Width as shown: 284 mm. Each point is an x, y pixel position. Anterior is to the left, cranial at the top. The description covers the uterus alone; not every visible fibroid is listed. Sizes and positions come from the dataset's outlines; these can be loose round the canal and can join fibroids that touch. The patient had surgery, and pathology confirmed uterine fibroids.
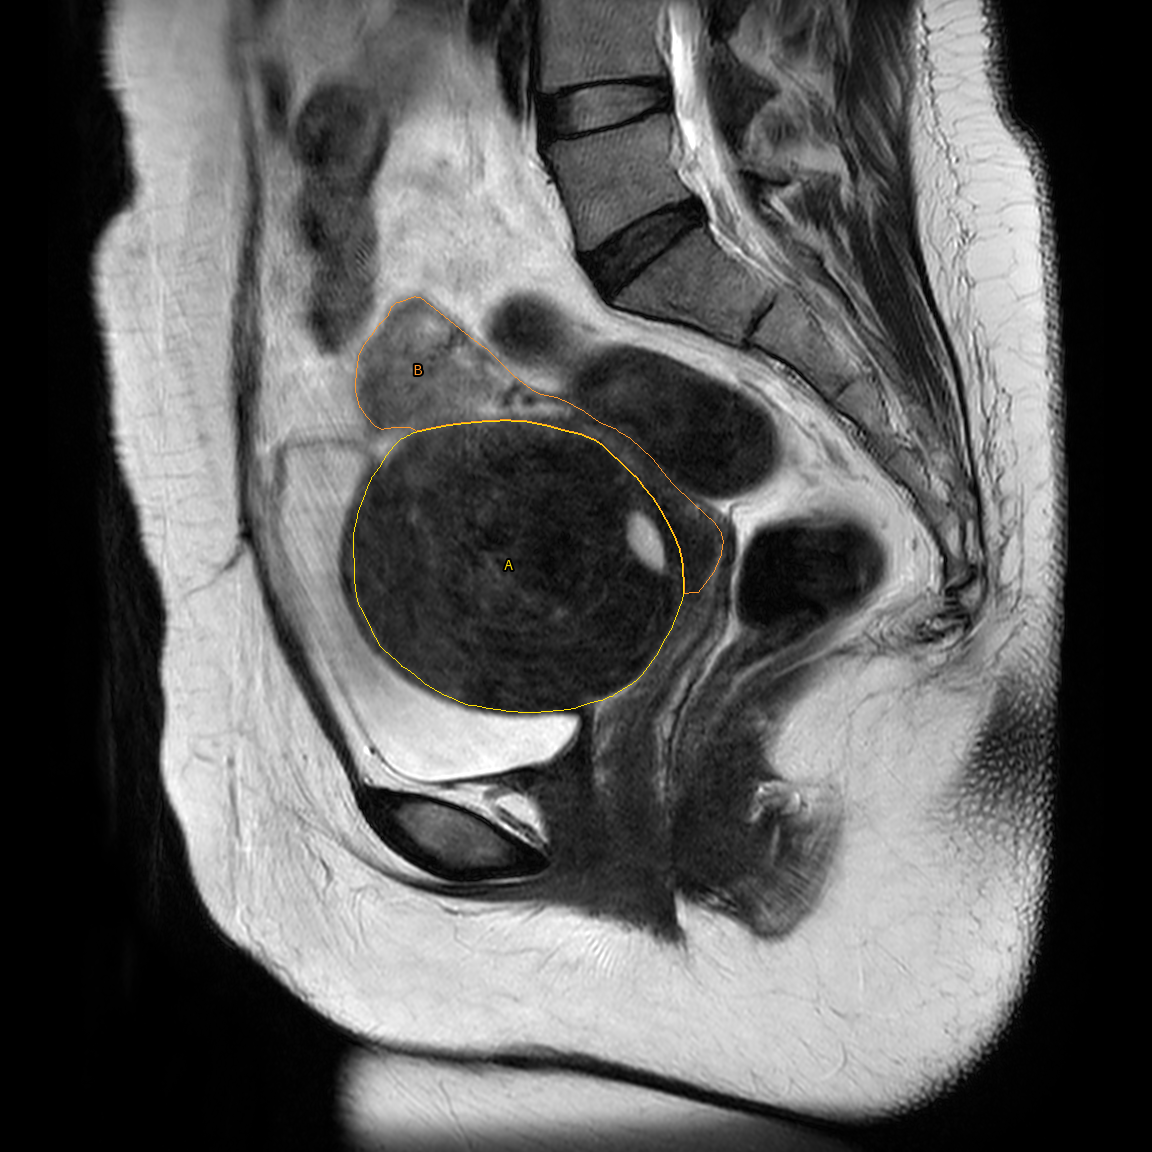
MRI of the pelvis, sagittal T2 slice, with some structures outlined and lettered.
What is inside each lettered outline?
A: fibroid
B: myometrium
This image runs through the lateral part of the uterus. There is an 8.3 x 7.4 cm fibroid. It is hypointense to the myometrium on T2.